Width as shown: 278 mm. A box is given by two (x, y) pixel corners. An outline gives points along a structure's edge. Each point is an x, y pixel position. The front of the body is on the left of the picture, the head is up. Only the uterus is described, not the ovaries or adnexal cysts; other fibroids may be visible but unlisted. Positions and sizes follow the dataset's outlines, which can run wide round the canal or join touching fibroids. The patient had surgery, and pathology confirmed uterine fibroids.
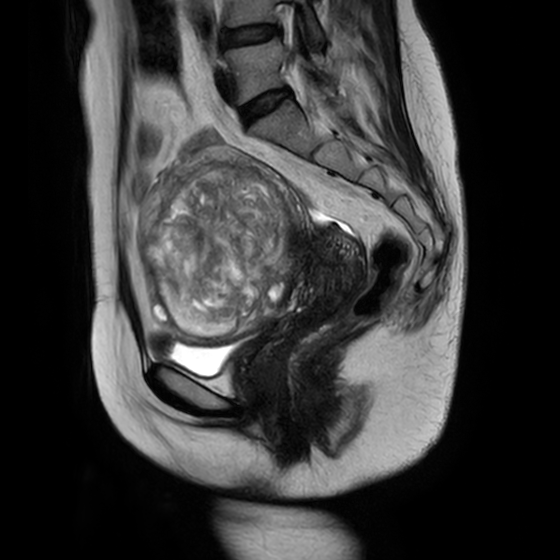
MRI of the pelvis, T2-weighted sagittal image, whole slice.
The slice passes through the lateral part of the uterus, away from the endometrium. Two fibroids are recorded on this image. Fibroid 1: 8.8 x 7.6 cm, intramural/subserosal, heterogeneous T2 signal. Fibroid 2: 1.5 x 1.5 cm, subserosal. Fibroid 1 bulges the serosal contour.
[{"name": "whole uterus", "at": "outline (218, 146) (239, 149) (266, 163) (288, 180) (316, 225) (337, 225) (360, 249) (362, 279) (334, 310) (284, 307) (240, 332) (220, 337) (177, 331) (172, 352) (153, 355) (149, 334) (161, 328) (151, 317) (146, 293) (137, 232) (140, 213) (161, 174) (190, 154)"}, {"name": "fibroid 1", "at": "outline (215, 169) (252, 171) (281, 193) (288, 224) (287, 290) (277, 314) (240, 332) (188, 336) (155, 312) (159, 290) (145, 241) (172, 213) (179, 189) (191, 178)"}, {"name": "fibroid 2", "at": "outline (152, 330) (170, 331) (173, 334) (173, 348) (170, 354) (166, 356) (152, 354) (149, 347) (149, 334)"}]